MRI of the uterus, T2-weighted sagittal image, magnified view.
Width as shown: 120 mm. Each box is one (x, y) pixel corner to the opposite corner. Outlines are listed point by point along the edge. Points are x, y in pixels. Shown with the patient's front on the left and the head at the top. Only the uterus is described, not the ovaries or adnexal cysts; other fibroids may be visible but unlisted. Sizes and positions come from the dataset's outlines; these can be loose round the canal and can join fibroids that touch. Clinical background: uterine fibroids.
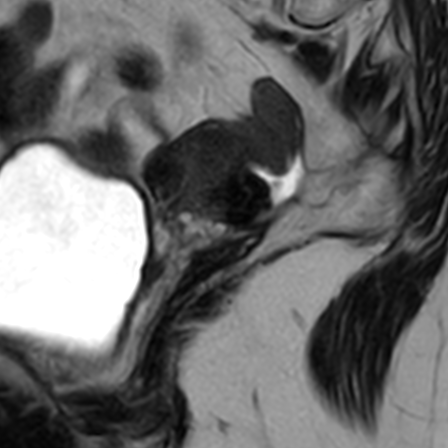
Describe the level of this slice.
Level: through the lateral part of the uterus.
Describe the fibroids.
A 1.6 x 1.1 cm intramural/subserosal leiomyoma is seen at (162, 169). It bulges the serosal contour.
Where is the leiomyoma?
Box (141, 144) to (182, 201).